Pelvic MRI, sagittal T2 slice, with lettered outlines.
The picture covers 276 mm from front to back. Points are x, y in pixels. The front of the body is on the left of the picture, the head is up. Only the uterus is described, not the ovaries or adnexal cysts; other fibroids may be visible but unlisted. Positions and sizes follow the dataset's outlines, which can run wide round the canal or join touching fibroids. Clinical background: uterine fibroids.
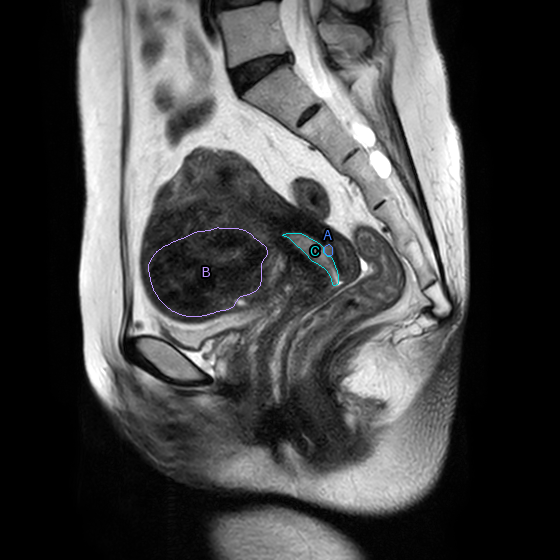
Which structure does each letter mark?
A: nabothian cyst
B: fibroid 1
C: endocervical canal
Level: through the cervix and its canal but beside the endometrium. Three fibroids are recorded on this image. Fibroid 1 at (206, 272): 60 x 42 mm. Fibroid 2 at (229, 173): 12 x 9 mm, intramural, T2 hypointense to the myometrium. Fibroid 3 at (165, 191): 13 x 8 mm, intramural/subserosal, T2 isointense to the myometrium. There is a nabothian cyst of 6 mm.